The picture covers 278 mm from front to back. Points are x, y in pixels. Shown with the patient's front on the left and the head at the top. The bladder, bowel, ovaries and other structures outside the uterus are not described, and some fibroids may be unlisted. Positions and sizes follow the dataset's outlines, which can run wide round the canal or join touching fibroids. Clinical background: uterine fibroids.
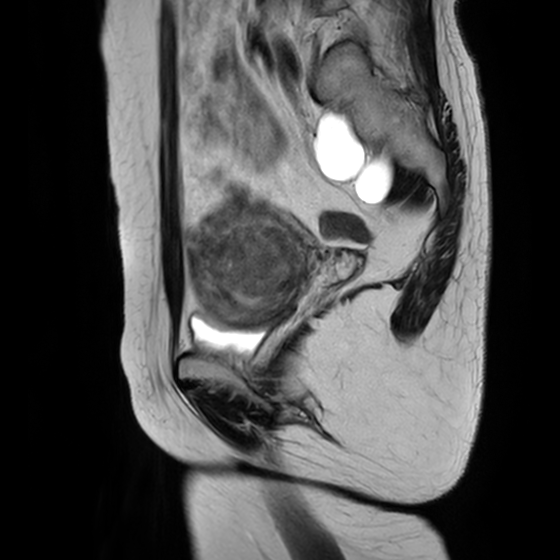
Pelvic MRI, T2-weighted sagittal section.
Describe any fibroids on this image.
There is a 46 x 38 mm fibroid. It is about isointense to the myometrium on T2.
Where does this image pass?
The slice passes through the lateral part of the uterus, away from the endometrium.
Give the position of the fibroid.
(251, 260).